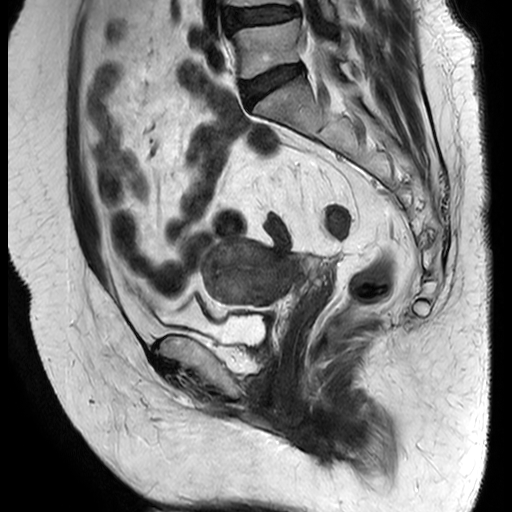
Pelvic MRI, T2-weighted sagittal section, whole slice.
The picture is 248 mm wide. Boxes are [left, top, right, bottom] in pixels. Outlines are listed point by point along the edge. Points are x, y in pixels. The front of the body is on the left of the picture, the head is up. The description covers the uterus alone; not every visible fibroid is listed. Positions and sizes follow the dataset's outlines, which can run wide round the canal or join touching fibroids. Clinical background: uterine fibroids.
Findings: Level: through the endometrial canal. There is a 3 x 3 mm leiomyoma.
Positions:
- Uterus with any fibroids: box [202, 236, 304, 306]
- Endometrial canal: outline 239,265 248,266 249,267 257,267 262,269 251,269 250,268 243,268 242,267 234,267 233,268 230,268 229,269 226,269 225,270 219,271 217,273 217,271 220,268 232,267 233,266 238,266
- Leiomyoma: box [212, 263, 216, 268]
Impression: Uterine leiomyoma, 3 x 3 mm in this plane.